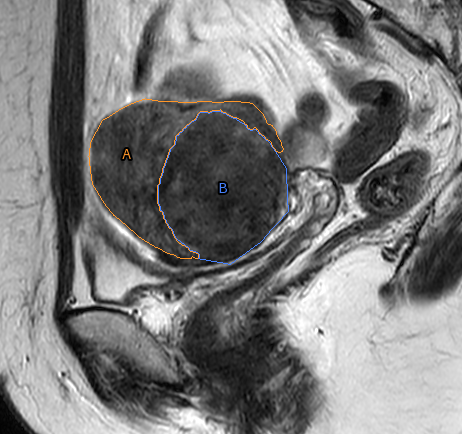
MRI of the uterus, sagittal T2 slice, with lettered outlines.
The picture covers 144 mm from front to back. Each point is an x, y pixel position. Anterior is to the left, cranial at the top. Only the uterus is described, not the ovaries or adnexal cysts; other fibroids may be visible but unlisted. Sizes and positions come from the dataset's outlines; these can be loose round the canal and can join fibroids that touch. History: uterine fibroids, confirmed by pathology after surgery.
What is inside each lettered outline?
A: myometrium
B: fibroid
This image runs through the lateral part of the uterus, away from the endometrium. A 49 x 42 mm intramural/subserosal fibroid is seen. It bulges the serosal contour.